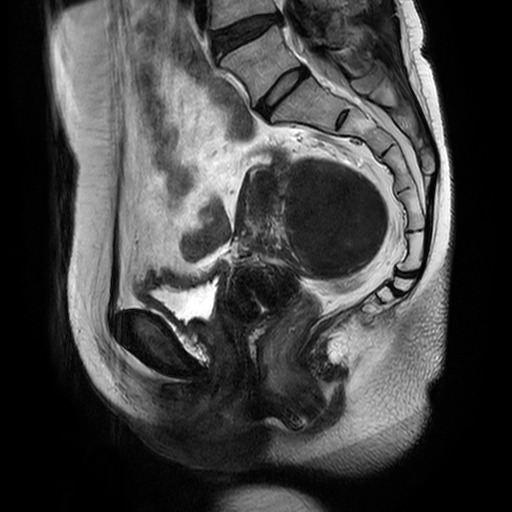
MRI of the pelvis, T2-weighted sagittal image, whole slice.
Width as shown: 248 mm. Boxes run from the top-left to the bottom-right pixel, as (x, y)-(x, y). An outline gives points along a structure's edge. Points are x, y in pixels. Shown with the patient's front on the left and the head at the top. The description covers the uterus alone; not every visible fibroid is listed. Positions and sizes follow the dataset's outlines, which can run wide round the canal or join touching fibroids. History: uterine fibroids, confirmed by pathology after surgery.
The slice passes through the endocervical canal, with the endometrium out of plane. A fibroid measures 61 x 60 mm.
[{"name": "uterus with any fibroids", "at": "outline (299, 157) (337, 161) (367, 177) (388, 209) (384, 241) (375, 258) (349, 277) (305, 279) (279, 271) (276, 274) (286, 287) (284, 299) (238, 330) (229, 319) (223, 293) (243, 178) (256, 164)"}, {"name": "endocervical canal", "at": "outline (249, 289) (252, 291) (253, 294) (268, 309) (263, 310) (261, 312) (259, 306) (253, 299) (253, 297) (251, 295) (251, 291)"}, {"name": "fibroid", "at": "outline (303, 162) (347, 167) (366, 178) (381, 197) (386, 211) (382, 242) (373, 258) (348, 276) (304, 277) (282, 267) (271, 253) (267, 212) (272, 193) (285, 172)"}]